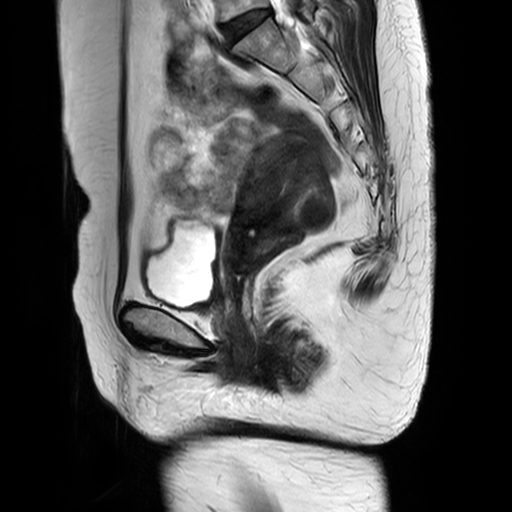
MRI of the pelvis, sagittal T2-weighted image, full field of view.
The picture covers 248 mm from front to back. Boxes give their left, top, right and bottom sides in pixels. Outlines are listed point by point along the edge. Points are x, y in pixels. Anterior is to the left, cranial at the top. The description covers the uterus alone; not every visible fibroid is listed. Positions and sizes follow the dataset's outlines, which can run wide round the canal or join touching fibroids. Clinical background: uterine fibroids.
The plane lies through the body of the uterus and its endometrium. A 16 x 15 mm intramural leiomyoma is seen in the posterior uterine body. It is hypointense to the myometrium on T2. There is a nabothian cyst of 5 mm.
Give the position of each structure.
The whole uterus occupies outline (281, 130) (295, 130) (311, 145) (333, 188) (332, 216) (317, 232) (269, 233) (237, 276) (229, 268) (224, 247) (239, 179) (256, 143).
The endometrial canal occupies outline (295, 160) (287, 186) (278, 198).
The leiomyoma lies at outline (309, 197) (319, 199) (325, 207) (326, 220) (321, 226) (305, 227) (299, 222) (300, 206).
The nabothian cyst occupies box left=248, top=229, right=255, bottom=237.